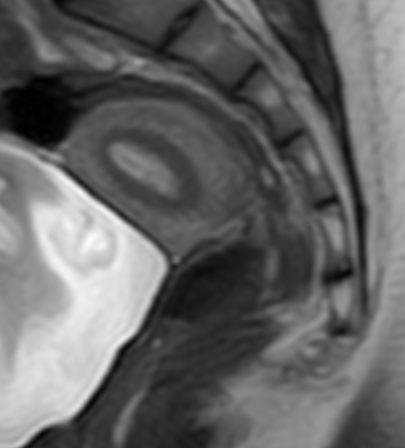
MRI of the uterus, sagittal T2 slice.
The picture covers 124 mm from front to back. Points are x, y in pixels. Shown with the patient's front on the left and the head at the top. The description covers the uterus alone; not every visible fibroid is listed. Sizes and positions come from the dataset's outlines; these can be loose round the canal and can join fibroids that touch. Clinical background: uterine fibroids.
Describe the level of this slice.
Level: through the body of the uterus and its endometrium.
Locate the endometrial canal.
(134, 159).